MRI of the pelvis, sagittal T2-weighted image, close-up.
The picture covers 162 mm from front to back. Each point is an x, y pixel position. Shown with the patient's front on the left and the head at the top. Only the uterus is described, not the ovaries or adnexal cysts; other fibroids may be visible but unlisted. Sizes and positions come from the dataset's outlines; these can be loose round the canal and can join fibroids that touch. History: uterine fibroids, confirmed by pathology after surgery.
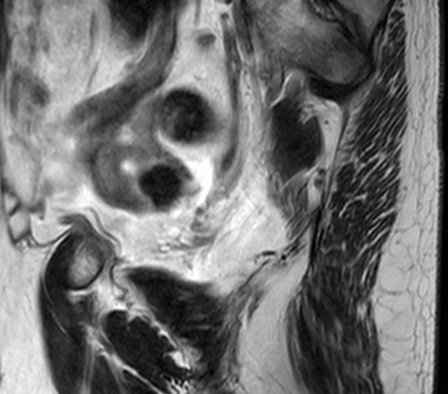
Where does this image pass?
Level: through the edge of the endometrial canal.
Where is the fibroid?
(161, 183).
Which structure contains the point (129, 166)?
Endometrium.
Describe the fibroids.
There is a 17 x 15 mm intramural fibroid at (161, 183). It is hypointense to the myometrium on T2.